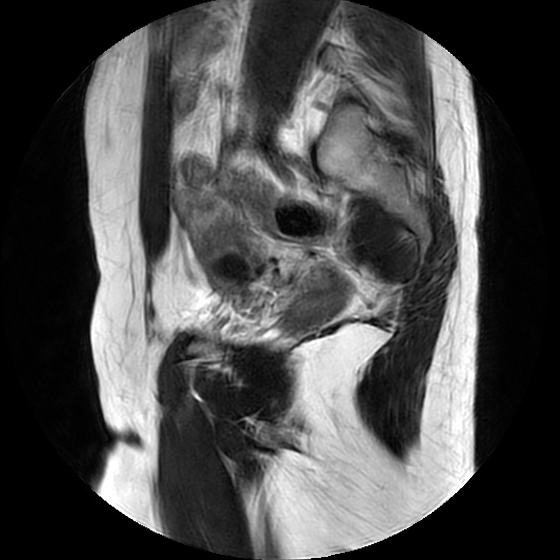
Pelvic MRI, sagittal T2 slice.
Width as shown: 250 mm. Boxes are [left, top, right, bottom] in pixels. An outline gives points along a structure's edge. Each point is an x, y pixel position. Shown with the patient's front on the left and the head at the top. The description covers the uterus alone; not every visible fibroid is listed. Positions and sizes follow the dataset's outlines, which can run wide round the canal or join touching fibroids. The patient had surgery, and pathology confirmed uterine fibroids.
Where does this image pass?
This image runs through the lateral part of the uterus.
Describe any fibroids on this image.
There is a 17 x 12 mm intramural fibroid at (229, 266). It is hypointense to the myometrium on T2.
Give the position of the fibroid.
Box [212, 254, 249, 281].